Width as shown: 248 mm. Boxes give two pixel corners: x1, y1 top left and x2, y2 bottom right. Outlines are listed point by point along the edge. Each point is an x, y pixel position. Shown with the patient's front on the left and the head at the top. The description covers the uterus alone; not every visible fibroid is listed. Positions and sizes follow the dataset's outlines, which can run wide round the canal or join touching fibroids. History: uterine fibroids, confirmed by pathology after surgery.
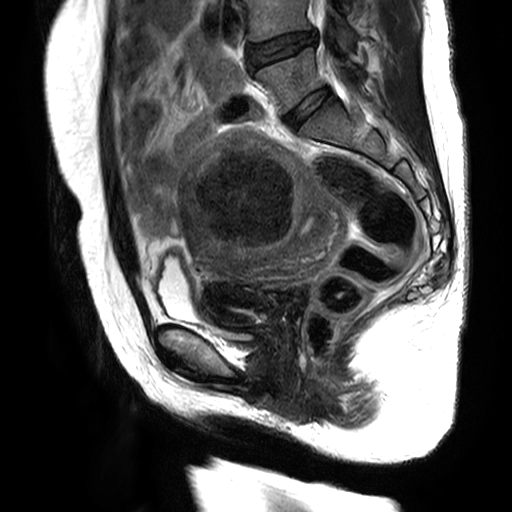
MRI of the pelvis, sagittal T2 slice.
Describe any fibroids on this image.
An intramural leiomyoma in the anterior uterine body measures 5.0 x 4.8 cm. It is hypointense to the myometrium on T2.
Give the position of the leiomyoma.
Box x1=196 y1=156 x2=292 y2=249.
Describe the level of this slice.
This image runs through the endocervical canal and the edge of the endometrial canal.
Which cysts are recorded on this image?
At least two nabothian cysts are seen, the largest 4 mm.